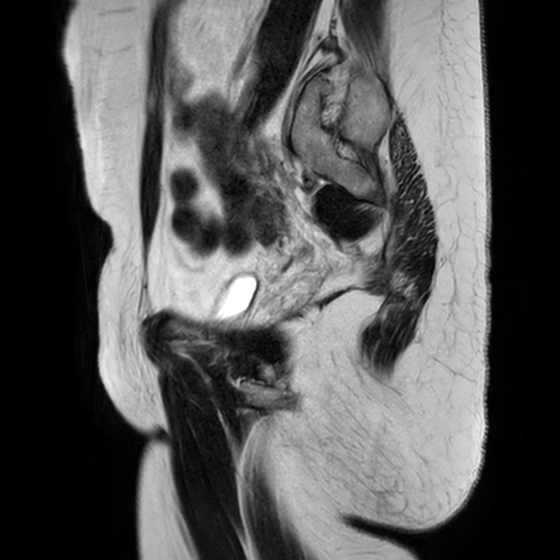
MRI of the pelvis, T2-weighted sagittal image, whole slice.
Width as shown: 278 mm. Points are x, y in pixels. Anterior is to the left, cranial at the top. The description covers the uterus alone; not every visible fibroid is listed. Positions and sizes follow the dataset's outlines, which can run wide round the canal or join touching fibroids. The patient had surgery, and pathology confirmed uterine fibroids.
This image runs through the lateral part of the uterus, away from the endometrium.
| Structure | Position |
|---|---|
| myometrium | (267, 209) |